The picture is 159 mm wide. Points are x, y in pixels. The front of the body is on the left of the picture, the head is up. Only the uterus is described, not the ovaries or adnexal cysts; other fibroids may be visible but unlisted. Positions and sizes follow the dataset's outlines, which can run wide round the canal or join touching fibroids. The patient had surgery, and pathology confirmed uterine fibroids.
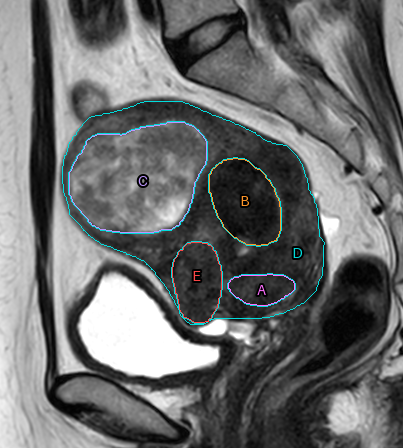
MRI of the female pelvis, sagittal T2-weighted image, with lettered outlines.
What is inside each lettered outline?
A: myoma 4
B: myoma 2
C: myoma 1
D: myometrium
E: myoma 3
Level: through the lateral part of the uterus. This slice shows at least four myomas. Myoma 1 at (141, 182): 5.8 x 4.6 cm, intramural, reaching the serosa, heterogeneous T2 signal. Myoma 2 at (245, 201): 3.8 x 2.6 cm, T2 hypointense to the myometrium. Myoma 3 at (197, 276): 3.2 x 2.0 cm, T2 isointense to the myometrium. Myoma 4 at (261, 290): 2.6 x 1.3 cm, intramural, T2 isointense to the myometrium.